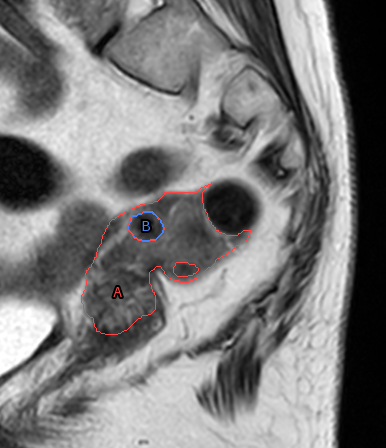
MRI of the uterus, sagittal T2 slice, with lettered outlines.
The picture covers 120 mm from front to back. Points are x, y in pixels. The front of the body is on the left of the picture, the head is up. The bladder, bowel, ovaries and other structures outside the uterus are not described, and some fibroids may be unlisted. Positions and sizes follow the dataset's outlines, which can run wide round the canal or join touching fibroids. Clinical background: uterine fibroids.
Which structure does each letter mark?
A: myometrium
B: leiomyoma 2
The plane lies through the myometrium beside the endometrial canal. Three leiomyomas are recorded on this image. Leiomyoma 1 at (232, 206): 2.0 x 1.7 cm, T2 hypointense to the myometrium. Leiomyoma 2 at (146, 225): 1.1 x 0.9 cm, intramural, T2 hypointense to the myometrium. Leiomyoma 3 at (181, 269): 8 x 4 mm.